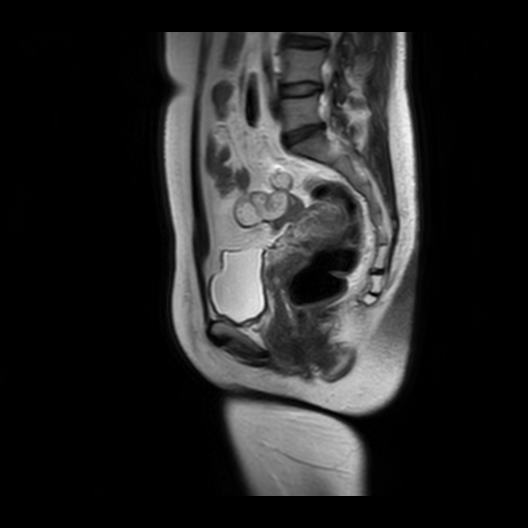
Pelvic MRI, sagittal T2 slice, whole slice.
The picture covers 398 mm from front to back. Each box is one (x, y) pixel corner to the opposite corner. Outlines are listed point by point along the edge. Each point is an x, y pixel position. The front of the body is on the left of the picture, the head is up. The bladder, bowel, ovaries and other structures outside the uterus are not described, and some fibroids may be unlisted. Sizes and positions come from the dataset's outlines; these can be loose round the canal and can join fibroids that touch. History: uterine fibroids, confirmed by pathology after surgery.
The plane lies through the endocervical canal, with the endometrium out of plane.
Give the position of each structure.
Uterus with any fibroids: outline 318,203 333,204 344,212 346,226 340,241 305,257 285,272 282,283 270,289 266,280 269,249 303,210.
The endocervical canal lies at box (274, 277) to (279, 286).